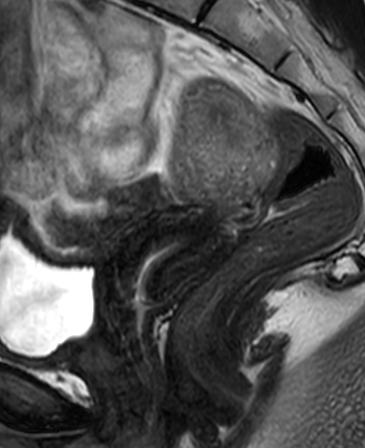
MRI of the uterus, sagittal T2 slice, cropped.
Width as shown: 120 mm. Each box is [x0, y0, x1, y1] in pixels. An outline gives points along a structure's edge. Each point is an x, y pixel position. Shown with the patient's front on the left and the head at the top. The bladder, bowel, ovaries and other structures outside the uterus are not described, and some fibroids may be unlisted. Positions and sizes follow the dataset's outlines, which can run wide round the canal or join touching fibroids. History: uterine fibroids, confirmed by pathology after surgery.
Level: through the endocervical canal and the edge of the endometrial canal.
Structures:
- Uterus with any fibroids: box [106, 80, 277, 307]
- Endocervical canal: outline 170,236 187,236 189,242 168,255 152,271 149,277 149,304 137,307 133,304 133,288 139,264 152,245
- Endometrium: box [218, 113, 220, 121]